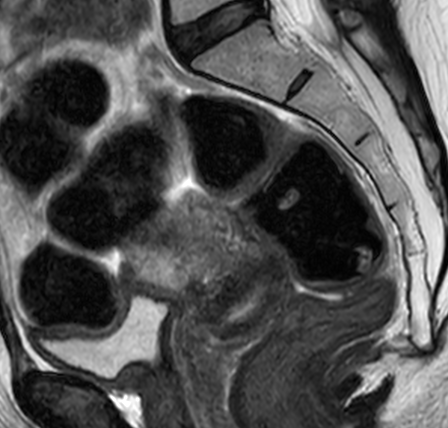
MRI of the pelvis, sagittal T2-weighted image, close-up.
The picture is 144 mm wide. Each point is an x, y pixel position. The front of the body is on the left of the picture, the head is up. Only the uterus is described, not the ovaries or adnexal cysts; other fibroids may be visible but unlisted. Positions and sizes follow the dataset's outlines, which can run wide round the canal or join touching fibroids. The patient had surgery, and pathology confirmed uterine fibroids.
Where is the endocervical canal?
(242, 312).
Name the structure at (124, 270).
Fibroid.
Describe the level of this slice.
This image runs through the cervix and its canal but beside the endometrium.
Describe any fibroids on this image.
There is a 6 x 6 mm subserosal fibroid at (124, 270). It is mostly exophytic.